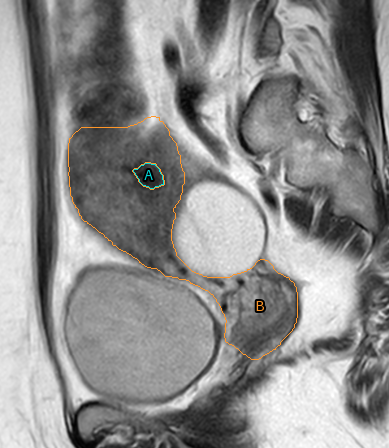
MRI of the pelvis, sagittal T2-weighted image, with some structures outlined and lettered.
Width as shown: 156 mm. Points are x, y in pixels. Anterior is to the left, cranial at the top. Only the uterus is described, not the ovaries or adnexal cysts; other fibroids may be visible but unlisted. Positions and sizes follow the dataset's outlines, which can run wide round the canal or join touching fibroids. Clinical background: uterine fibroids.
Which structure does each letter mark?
A: myoma
B: myometrium
The plane lies through the lateral part of the uterus, away from the endometrium. An intramural myoma at (148, 174) measures 14 x 10 mm. It is T2 hypointense to the myometrium.